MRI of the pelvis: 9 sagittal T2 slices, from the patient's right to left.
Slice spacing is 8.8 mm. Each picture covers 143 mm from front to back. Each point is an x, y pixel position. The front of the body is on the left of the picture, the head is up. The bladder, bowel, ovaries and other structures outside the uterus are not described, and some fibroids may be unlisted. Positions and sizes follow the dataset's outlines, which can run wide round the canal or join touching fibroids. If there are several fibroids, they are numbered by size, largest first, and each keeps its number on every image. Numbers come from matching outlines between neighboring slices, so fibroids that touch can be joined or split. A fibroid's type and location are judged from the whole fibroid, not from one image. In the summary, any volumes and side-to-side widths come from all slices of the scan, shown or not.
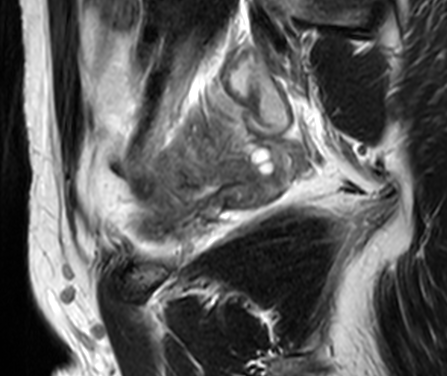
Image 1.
Level: through the right lateral part of the uterus, away from the endometrium.
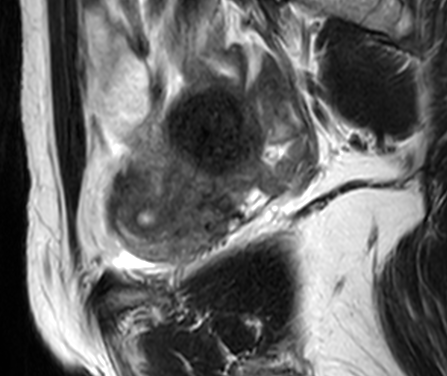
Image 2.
Level: through the edge of the endometrial canal. At least one leiomyoma is seen. Leiomyoma 1 at (208, 131): 2.8 x 2.5 cm, in the posterior body just above the isthmus, T2 hypointense to the myometrium.
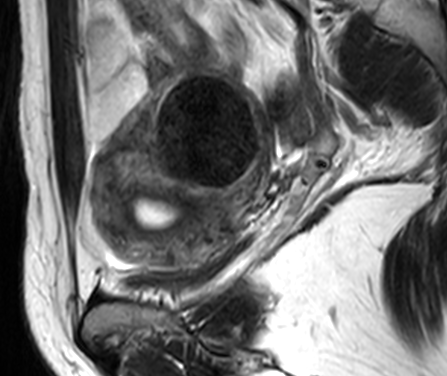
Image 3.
This image runs through the endometrial canal. One leiomyoma is recorded on this image. Leiomyoma 1 at (205, 131): 3.7 x 3.3 cm, in the posterior body just above the isthmus, T2 hypointense to the myometrium.
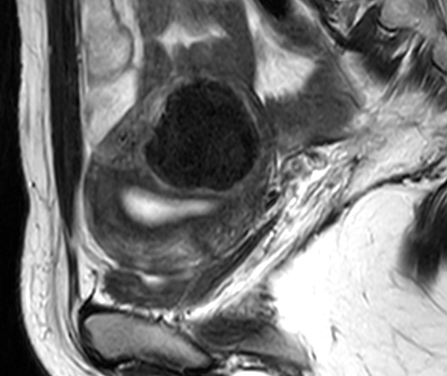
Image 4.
The slice passes through the body of the uterus and its endometrium. At least one leiomyoma is seen. Leiomyoma 1 at (205, 138): 3.7 x 3.5 cm, low in the posterior body, near the isthmus, T2 hypointense to the myometrium.
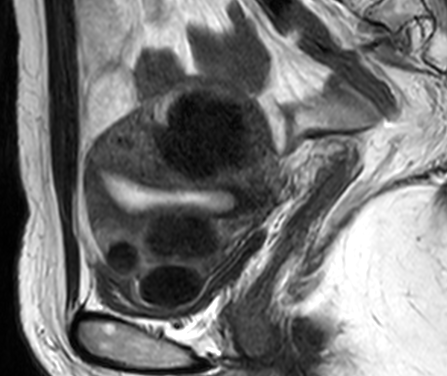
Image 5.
This image runs through the body of the uterus and its endometrium. This slice shows at least four leiomyomas. Leiomyoma 1 at (205, 135): 3.0 x 3.0 cm, low in the posterior body, near the isthmus. Leiomyoma 2 at (182, 237): 2.4 x 1.4 cm, in the anterior uterine body. Leiomyoma 4 at (166, 285): 2.0 x 1.4 cm, in the anterior uterine body. Leiomyoma 5 at (123, 257): 1.2 x 1.0 cm, intramural/subserosal, in the anterior uterine body. All are T2 hypointense to the myometrium.
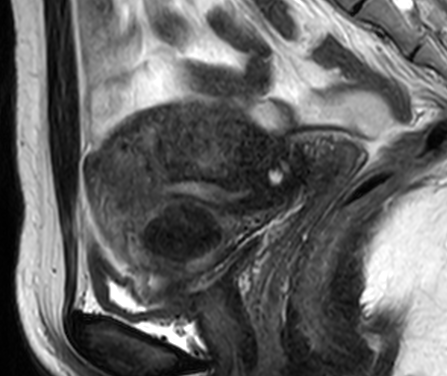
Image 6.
This image runs through the endometrial canal. Two leiomyomas are recorded on this image. Leiomyoma 2 at (185, 231): 2.6 x 1.9 cm, in the anterior body, T2 hypointense to the myometrium. Leiomyoma 3 at (243, 146): 2.1 x 1.4 cm, intramural, in the posterior isthmus. A 6 mm nabothian cyst is seen.
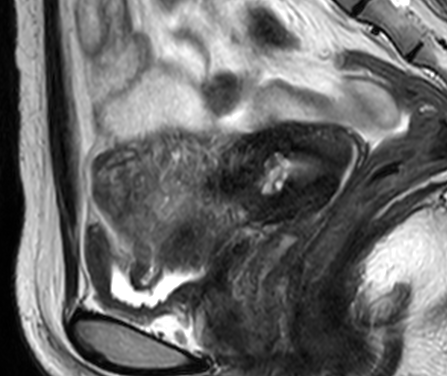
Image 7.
The plane lies through the cervix and its canal but beside the endometrium. One leiomyoma is recorded on this image. Leiomyoma 2 at (184, 237): 8 x 7 mm, in the anterior uterine body. There are nabothian cysts, up to 1.0 cm.
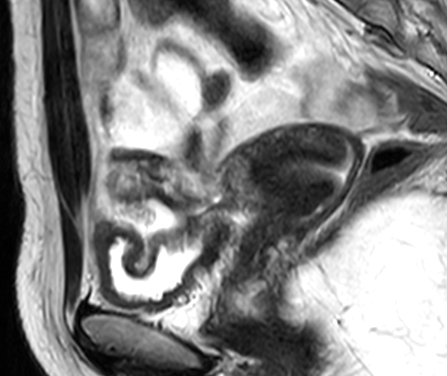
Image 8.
The plane lies through the cervix.
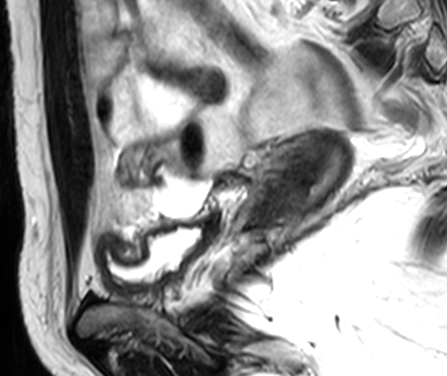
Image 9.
Level: through the cervix.
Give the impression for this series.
Anteverted uterus. There are at least six leiomyomas. Leiomyoma 1, the largest (image 4): 3.7 x 3.5 x 4.0 cm, in the posterior body just above the isthmus, T2 hypointense to the myometrium. Leiomyoma 2 (image 6): 2.6 x 1.9 x 2.6 cm, in the anterior uterine body, T2 hypointense to the myometrium. Leiomyoma 3 (image 6): 2.1 x 1.4 cm, intramural, at the posterior isthmus. Total leiomyoma volume is about 38 mL. Nabothian cysts are present, up to 1.0 cm.